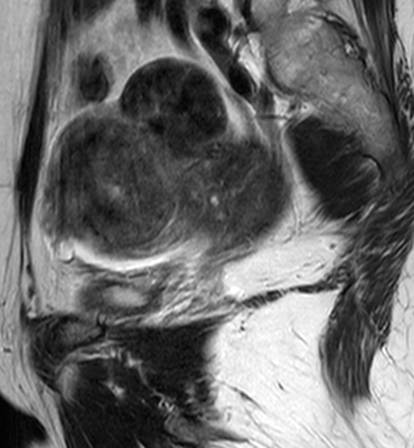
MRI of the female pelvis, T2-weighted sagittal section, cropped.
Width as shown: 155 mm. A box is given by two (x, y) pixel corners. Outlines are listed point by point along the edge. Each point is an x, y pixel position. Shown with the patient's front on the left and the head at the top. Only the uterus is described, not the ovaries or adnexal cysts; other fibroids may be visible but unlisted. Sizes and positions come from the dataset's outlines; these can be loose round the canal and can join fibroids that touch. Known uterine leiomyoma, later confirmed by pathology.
The slice passes through the lateral part of the uterus. At least three leiomyomas are seen. Leiomyoma 1 at (113, 193): 52 x 44 mm, intramural/subserosal, T2 hypointense to the myometrium. Leiomyoma 2 at (242, 195): 40 x 37 mm. Leiomyoma 3 at (179, 101): 41 x 32 mm, T2 hypointense to the myometrium.